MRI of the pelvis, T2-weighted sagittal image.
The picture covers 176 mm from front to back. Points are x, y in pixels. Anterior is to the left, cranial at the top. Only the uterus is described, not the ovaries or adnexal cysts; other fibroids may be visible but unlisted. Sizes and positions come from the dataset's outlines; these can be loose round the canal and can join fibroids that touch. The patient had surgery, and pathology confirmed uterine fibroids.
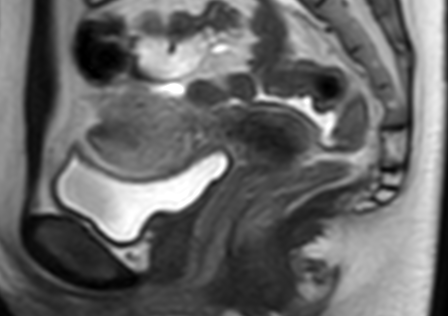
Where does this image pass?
The slice passes through the lateral part of the uterus, away from the endometrium.
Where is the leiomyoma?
(95, 129).
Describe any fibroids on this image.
There is a 10 x 4 mm intramural/subserosal leiomyoma at (95, 129). It lies mostly within the myometrium and has a subserosal part.